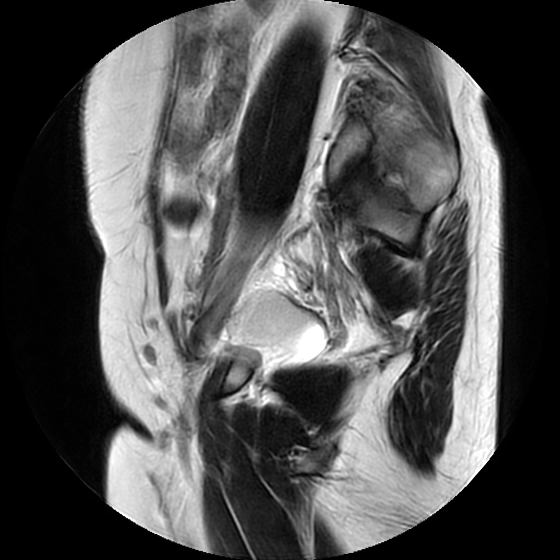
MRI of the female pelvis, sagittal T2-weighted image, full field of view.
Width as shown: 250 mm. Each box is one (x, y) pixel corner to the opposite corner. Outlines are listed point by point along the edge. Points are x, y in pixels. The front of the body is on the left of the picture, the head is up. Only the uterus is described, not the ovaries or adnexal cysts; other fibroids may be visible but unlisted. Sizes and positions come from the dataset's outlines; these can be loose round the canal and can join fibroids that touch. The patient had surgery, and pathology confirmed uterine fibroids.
The plane lies through a fibroid, away from the endometrium. A 1.7 x 1.6 cm fibroid is seen at (181, 210). This slice cuts it off-center.